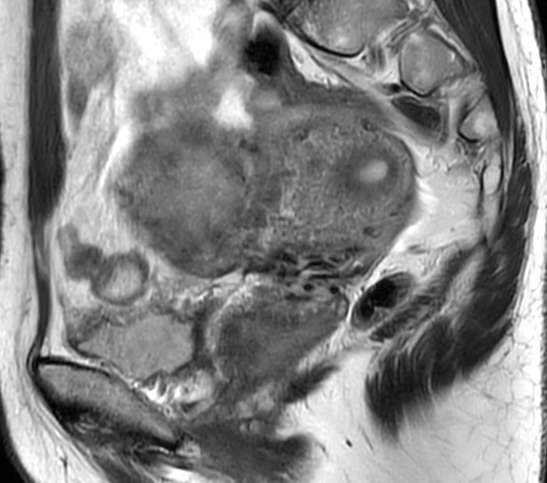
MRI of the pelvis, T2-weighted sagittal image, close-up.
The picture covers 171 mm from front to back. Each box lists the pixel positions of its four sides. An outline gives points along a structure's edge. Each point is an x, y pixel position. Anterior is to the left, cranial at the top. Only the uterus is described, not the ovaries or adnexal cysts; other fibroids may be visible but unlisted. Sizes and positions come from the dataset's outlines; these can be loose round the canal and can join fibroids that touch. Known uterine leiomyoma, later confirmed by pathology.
Level: through the body of the uterus and its endometrium. At least two myomas are seen. Myoma 1: 42 x 37 mm, low in the anterior body, near the isthmus, T2 isointense to the myometrium. Myoma 2: 8 x 6 mm, intramural. Myoma 1 is larger on neighboring slices.
The uterus with any fibroids (part 1) occupies outline (293, 105) (355, 113) (406, 144) (413, 160) (409, 204) (395, 233) (379, 245) (282, 250) (259, 265) (208, 275) (145, 249) (116, 215) (104, 175) (140, 138) (185, 122) (245, 128) (265, 111).
The uterus with any fibroids (part 2) occupies outline (335, 303) (339, 309) (337, 324) (289, 361) (261, 372) (250, 372) (224, 354) (222, 342) (226, 331) (234, 318) (246, 310) (261, 315) (294, 315).
Endometrium: box left=357, top=159, right=388, bottom=180.
Myoma 1 occupies outline (191, 144) (226, 145) (251, 168) (239, 226) (199, 260) (169, 250) (119, 185) (156, 153).
Myoma 2 lies at box left=308, top=158, right=328, bottom=179.